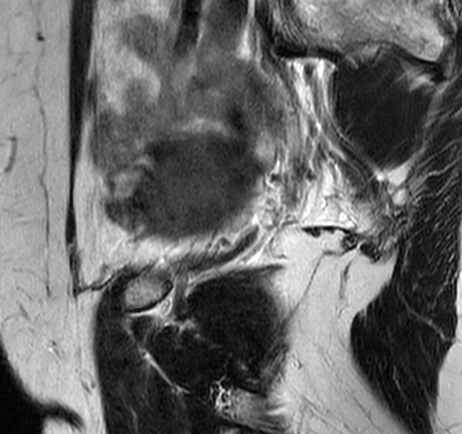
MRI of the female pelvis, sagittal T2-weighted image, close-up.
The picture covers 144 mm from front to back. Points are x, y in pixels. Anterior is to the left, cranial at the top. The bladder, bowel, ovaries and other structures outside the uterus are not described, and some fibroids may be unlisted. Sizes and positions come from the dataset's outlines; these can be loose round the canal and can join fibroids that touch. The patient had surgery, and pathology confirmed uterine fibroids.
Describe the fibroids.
A leiomyoma measures 4.1 x 3.2 cm. It is larger on neighboring slices.
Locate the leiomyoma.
(195, 181).
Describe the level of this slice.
The slice passes through a fibroid, away from the endometrium.